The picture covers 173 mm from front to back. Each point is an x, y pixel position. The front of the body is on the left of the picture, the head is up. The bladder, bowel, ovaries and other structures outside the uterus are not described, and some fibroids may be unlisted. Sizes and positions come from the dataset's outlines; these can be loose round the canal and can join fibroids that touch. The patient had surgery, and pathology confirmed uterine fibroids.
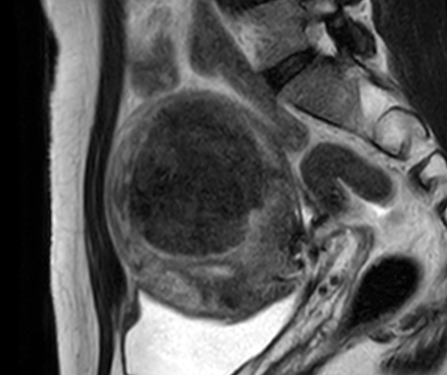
MRI of the female pelvis, T2-weighted sagittal section, magnified view.
The plane lies through the endometrial canal. There is a 6.2 x 6.0 cm transmural (submucosal/subserosal) fibroid in the posterior body and fundus. It takes up nearly the full thickness of the myometrium, from endometrium to serosa. It is hypointense to the myometrium on T2.